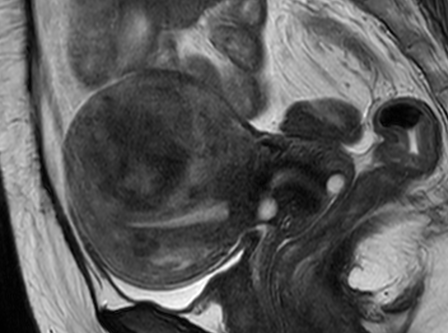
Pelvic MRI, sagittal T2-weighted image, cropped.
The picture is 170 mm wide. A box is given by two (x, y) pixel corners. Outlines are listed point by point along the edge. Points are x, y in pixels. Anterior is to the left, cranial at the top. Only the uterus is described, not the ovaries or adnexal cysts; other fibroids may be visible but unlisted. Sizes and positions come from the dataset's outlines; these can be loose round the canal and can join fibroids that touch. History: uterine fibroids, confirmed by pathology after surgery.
The plane lies along the endocervical canal and up the endometrial canal. The uterus is anteverted. Size of the uterus in this plane: 10.9 x 8.0 cm, fibroids included. Two fibroids are recorded on this image. Fibroid 1 at (138, 164): 4.2 x 3.7 cm, intramural, high in the posterior body, near the fundus. Fibroid 2 at (145, 244): 1.0 x 1.0 cm, in the anterior fundus. Both are hypointense to the myometrium on T2. At least two nabothian cysts are seen, the largest 10 mm.